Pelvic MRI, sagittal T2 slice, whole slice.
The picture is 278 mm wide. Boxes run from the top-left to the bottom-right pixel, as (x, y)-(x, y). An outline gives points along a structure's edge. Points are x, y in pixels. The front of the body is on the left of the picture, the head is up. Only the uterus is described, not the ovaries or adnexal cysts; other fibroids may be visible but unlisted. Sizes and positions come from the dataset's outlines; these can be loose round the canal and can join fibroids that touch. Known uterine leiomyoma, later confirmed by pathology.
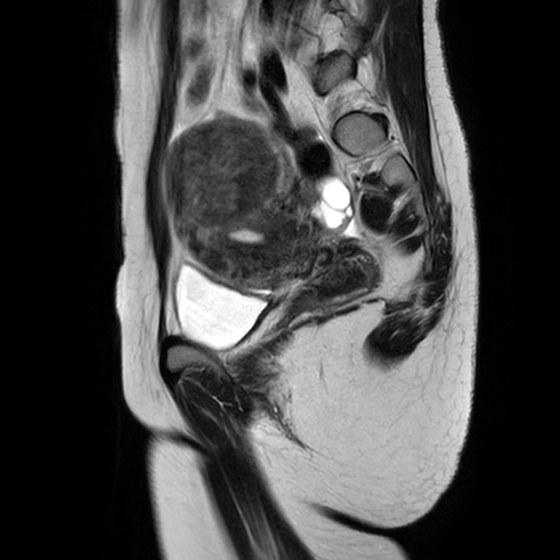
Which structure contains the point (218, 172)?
Leiomyoma.
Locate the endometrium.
Box (227, 230)-(262, 241).
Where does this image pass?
The plane lies through the endometrial canal.
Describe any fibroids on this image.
A 59 x 53 mm transmural (submucosal/subserosal) leiomyoma is seen in the posterior body and fundus. It spans the myometrium from the endometrium to the serosa. It is about isointense to the myometrium on T2.